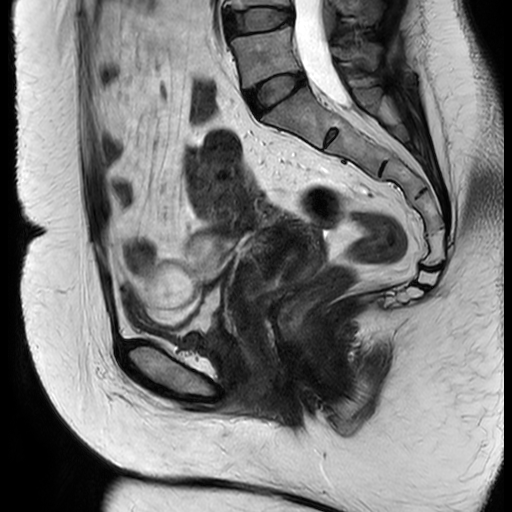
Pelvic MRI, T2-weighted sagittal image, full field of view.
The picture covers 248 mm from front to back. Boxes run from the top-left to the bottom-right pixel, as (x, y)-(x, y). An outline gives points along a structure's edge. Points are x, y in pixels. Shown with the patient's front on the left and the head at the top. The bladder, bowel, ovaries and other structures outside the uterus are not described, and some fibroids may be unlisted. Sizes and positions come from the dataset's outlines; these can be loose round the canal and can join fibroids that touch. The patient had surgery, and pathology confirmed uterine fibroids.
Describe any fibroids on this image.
This slice shows at least two leiomyomas. Leiomyoma 1 at (221, 147): 21 x 20 mm, T2 hypointense to the myometrium. Leiomyoma 2 at (222, 175): 6 x 5 mm, intramural.
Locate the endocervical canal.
Outline (291, 252) (294, 252) (297, 257) (295, 259) (290, 261) (289, 264) (285, 268) (285, 271) (280, 278) (277, 285) (276, 286) (271, 285) (268, 288) (267, 284) (272, 281) (275, 276) (282, 269) (282, 266) (286, 262) (288, 254).
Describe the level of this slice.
The slice passes through the cervix and its canal but beside the endometrium.